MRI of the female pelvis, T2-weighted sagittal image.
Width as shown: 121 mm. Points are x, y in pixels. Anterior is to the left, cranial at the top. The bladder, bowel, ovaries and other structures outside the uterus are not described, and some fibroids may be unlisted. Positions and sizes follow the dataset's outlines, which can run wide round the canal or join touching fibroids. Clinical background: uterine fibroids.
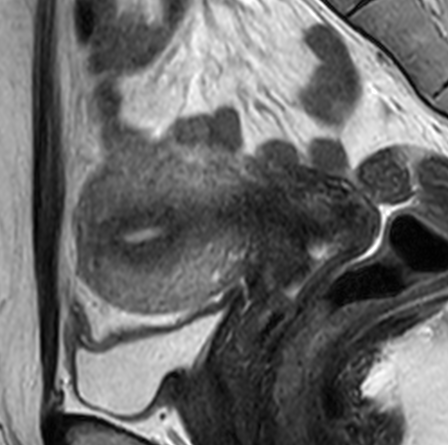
This image runs through the endocervical canal and the edge of the endometrial canal.
[{"name": "myometrium", "at": "(220, 214)"}, {"name": "endocervical canal", "at": "(319, 249)"}, {"name": "endometrium", "at": "(139, 234)"}]